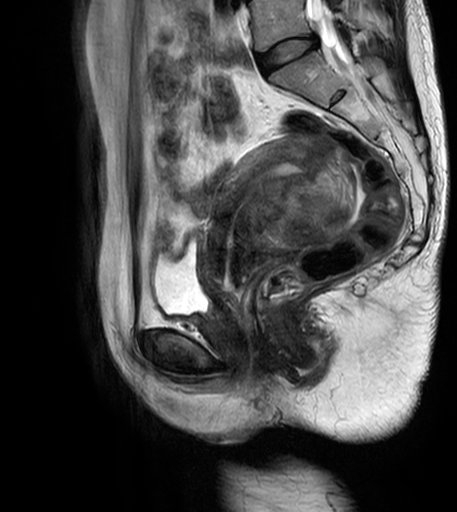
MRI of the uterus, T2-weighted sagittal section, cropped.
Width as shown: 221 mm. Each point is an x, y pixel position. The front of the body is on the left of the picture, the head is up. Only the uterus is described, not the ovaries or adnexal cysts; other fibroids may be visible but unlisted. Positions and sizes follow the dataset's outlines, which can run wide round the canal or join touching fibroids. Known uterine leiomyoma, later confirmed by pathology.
Level: through the endometrial and endocervical canals. Retroverted uterus. The uterus is 9.2 x 6.0 cm on this image, leiomyomas included. This slice shows at least two leiomyomas. Leiomyoma 1 at (299, 232): 2.1 x 1.4 cm, in the posterior uterine body. Leiomyoma 2 at (339, 216): 1.4 x 0.9 cm, intramural, in the posterior fundus, reaching the serosa. Both are hypointense to the myometrium on T2. Leiomyoma 1 is larger on neighboring slices. Endometrial thickness is about 6 mm here.